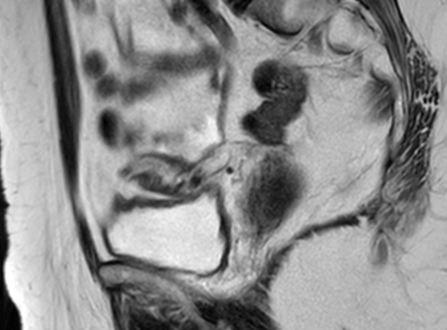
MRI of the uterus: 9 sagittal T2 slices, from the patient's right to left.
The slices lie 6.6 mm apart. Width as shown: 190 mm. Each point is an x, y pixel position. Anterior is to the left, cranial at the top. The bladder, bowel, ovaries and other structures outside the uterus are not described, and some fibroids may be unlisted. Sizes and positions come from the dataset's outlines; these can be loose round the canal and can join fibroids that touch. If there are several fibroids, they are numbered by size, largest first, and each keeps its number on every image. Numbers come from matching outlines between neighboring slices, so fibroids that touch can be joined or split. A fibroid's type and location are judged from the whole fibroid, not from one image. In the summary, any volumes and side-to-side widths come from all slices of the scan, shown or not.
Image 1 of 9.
This image runs through a fibroid, away from the endometrium. A 2.3 x 2.0 cm fibroid is seen at (276, 193). This slice cuts it off-center.
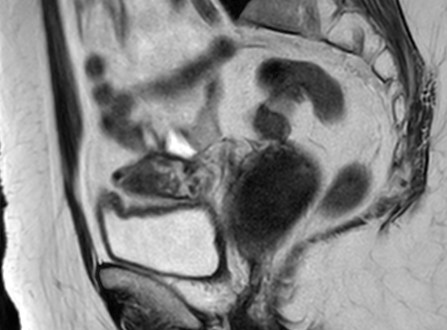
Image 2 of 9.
The slice passes through the right lateral part of the uterus. A fibroid measures 4.2 x 3.0 cm.
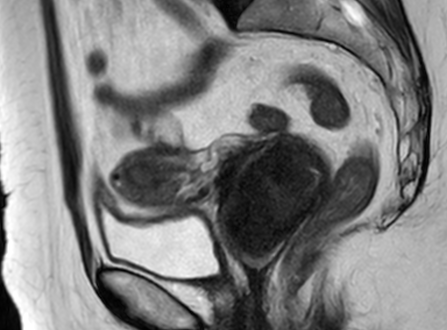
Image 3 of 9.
The slice passes through the uterine canal. There is a 5.4 x 3.4 cm fibroid.
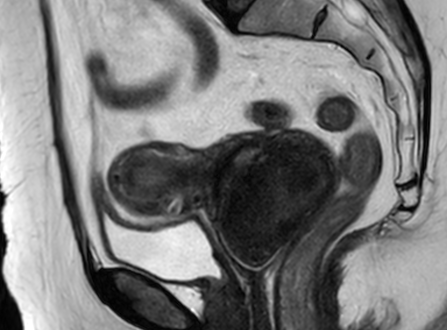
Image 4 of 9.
Level: through the uterine canal. There is a 6.2 x 4.2 cm fibroid.
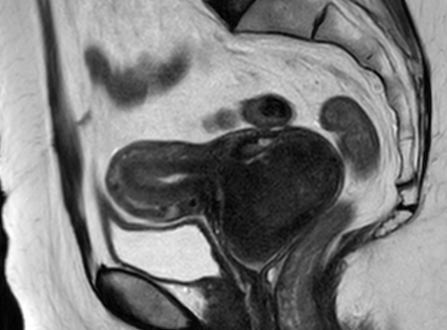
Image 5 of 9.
This image runs through the uterine canal. A 6.2 x 4.6 cm fibroid is seen.
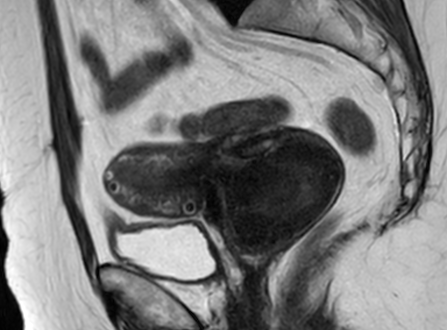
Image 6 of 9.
The slice passes through the uterine canal. A fibroid measures 5.8 x 4.1 cm.
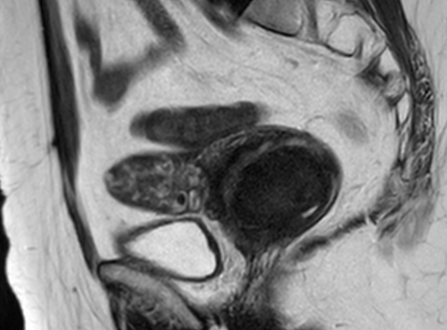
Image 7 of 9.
Level: through the left lateral part of the uterus, away from the endometrium. There is a 4.4 x 3.5 cm fibroid.
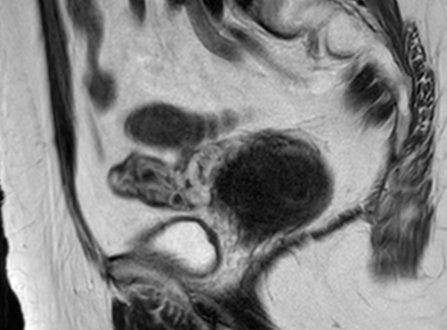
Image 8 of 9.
This image runs through fibroid tissue at the edge of the uterus. A fibroid measures 5.1 x 4.0 cm.
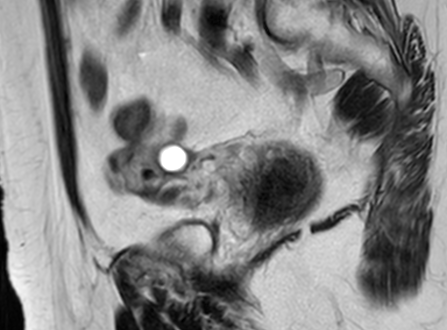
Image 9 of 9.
This image runs through a fibroid, away from the endometrium. A fibroid measures 3.7 x 2.9 cm. This slice cuts it off-center.
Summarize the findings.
One fibroid is recorded. The fibroid (image 5): 6.2 x 4.6 x 5.9 cm.